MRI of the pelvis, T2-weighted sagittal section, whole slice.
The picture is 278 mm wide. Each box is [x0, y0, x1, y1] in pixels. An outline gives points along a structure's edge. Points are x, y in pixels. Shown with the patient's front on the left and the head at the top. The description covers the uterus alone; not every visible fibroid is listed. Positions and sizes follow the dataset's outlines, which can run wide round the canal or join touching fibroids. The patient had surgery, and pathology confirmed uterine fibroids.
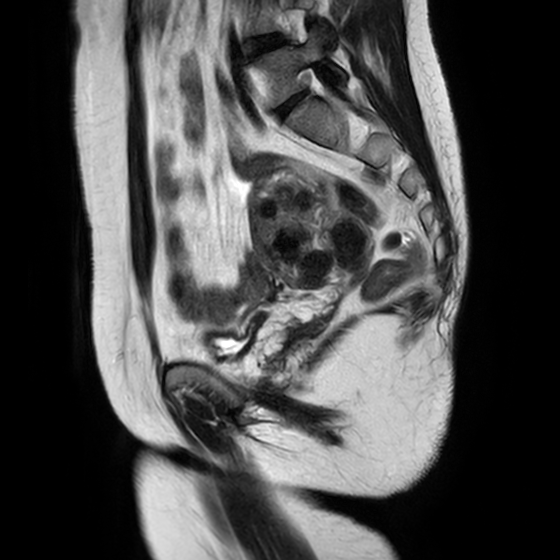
Findings: Level: through the edge of the endometrial canal. At least five leiomyomas are seen. Leiomyoma 1: 2.7 x 2.0 cm, intramural, in the posterior uterine body. Leiomyoma 2: 2.2 x 1.7 cm, intramural. Leiomyoma 3: 2.0 x 1.8 cm, intramural, in the anterior uterine body. Leiomyoma 4: 1.2 x 1.1 cm, intramural, at the posterior fundus. Leiomyoma 5: 1.1 x 0.9 cm, intramural, in the anterior fundus. All are T2 hypointense to the myometrium.
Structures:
- Uterus: outline 285,166 330,189 338,203 370,231 374,249 367,273 352,288 290,288 260,263 246,198 258,177
- Endometrium: box [283, 193, 285, 198]
- Leiomyoma 1: outline 340,221 357,223 368,236 365,255 368,263 360,271 346,270 337,263 330,234 332,228
- Leiomyoma 2: outline 315,250 322,251 332,258 331,267 325,273 322,284 318,286 299,287 299,263 307,253
- Leiomyoma 3: outline 289,228 305,230 309,233 309,238 302,244 299,250 298,259 294,262 285,260 273,247 277,233
- Leiomyoma 4: outline 302,189 309,189 314,196 313,204 305,211 293,205 293,200
- Leiomyoma 5: box [260, 197, 276, 217]
Impression: Multiple uterine leiomyomas, the largest 2.7 x 2.0 cm in this plane.